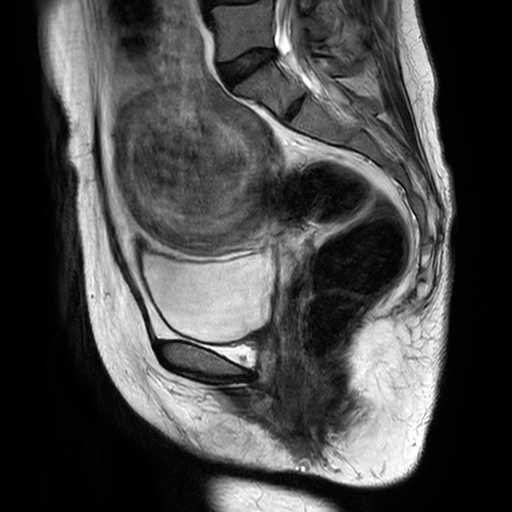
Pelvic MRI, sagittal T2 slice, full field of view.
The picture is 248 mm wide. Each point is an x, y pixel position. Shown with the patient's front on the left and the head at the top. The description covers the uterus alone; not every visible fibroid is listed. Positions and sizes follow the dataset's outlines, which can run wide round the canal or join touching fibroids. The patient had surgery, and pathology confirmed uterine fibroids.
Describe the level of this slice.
The plane lies through the lateral part of the uterus, away from the endometrium.
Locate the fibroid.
(191, 169).
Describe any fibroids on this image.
A 71 x 58 mm fibroid is seen. It is T2 isointense to the myometrium.